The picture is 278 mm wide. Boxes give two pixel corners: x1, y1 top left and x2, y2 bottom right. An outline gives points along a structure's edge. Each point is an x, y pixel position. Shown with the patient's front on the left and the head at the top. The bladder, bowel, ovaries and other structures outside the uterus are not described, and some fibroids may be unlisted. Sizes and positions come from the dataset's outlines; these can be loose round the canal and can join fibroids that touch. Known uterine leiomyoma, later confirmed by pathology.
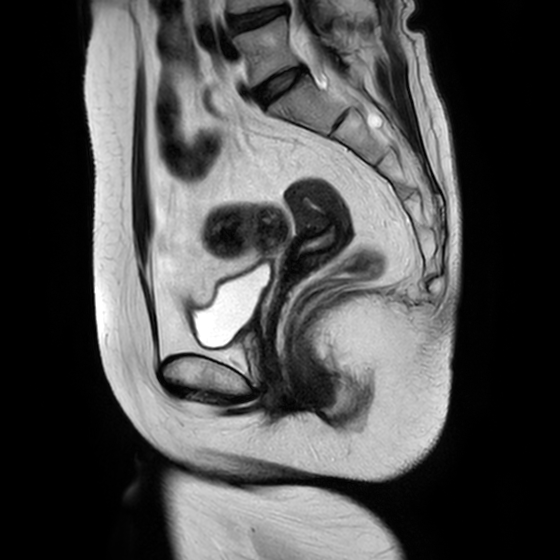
Pelvic MRI, T2-weighted sagittal section.
The plane lies through the endocervical canal and the edge of the endometrial canal.
Structures:
- Uterus: outline 303,178 319,179 333,189 341,198 351,230 349,239 334,256 310,269 293,266 287,254 298,233 297,222 285,193 293,182
- Endocervical canal: outline 332,226 334,226 335,232 335,238 332,243 317,250 304,250 296,258 296,254 303,241 322,234
- Endometrial canal: outline 305,197 306,197 313,204 318,206 322,210 323,213 321,211 305,203 303,201 303,199